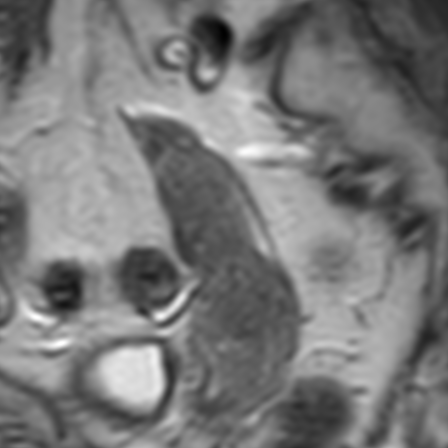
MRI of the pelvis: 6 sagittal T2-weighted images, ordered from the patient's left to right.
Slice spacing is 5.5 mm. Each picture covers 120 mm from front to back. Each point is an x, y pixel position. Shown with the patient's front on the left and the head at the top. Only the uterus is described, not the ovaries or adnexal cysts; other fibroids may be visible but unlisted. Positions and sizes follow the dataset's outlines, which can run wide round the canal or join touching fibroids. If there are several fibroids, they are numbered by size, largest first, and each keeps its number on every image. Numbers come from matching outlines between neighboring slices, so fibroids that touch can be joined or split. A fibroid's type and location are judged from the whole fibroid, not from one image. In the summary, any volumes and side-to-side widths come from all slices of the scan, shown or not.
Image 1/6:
This image runs through the left lateral part of the uterus.
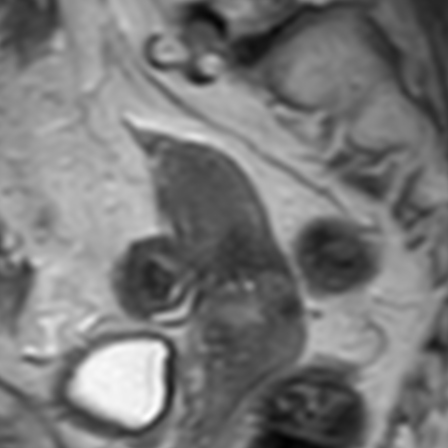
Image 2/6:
The plane lies through the myometrium, with the endometrium out of plane. At least one fibroid is seen. Fibroid 2 at (291, 305): 6 x 5 mm, intramural/subserosal. Fibroid 2 bulges the serosal contour.
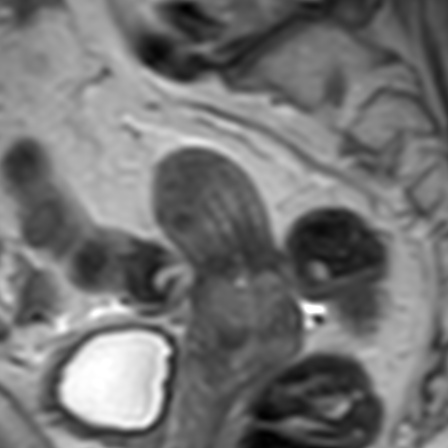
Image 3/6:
This image runs through the endometrial and endocervical canals. At least one fibroid is seen. Fibroid 1 at (178, 221): 7 x 6 mm, intramural.
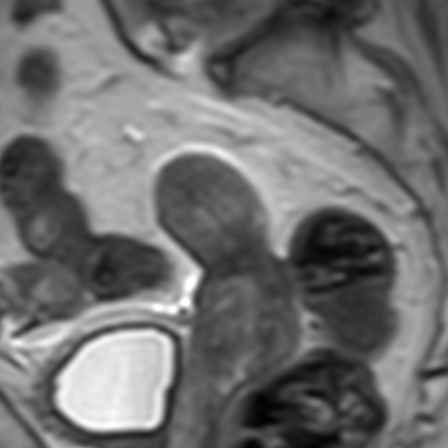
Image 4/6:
Level: through the endocervical canal and the edge of the endometrial canal.
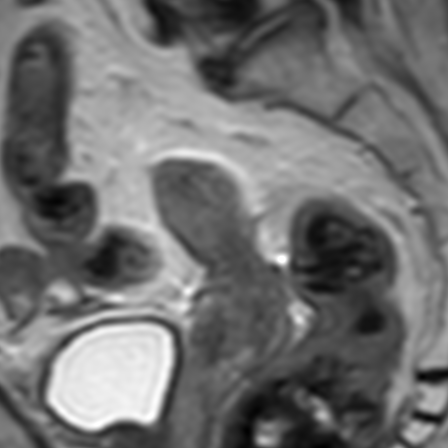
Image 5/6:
Level: through the myometrium beside the endometrial canal.
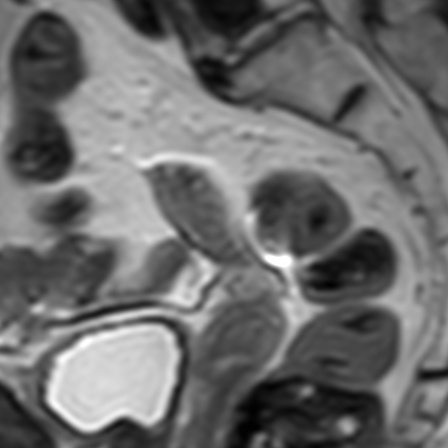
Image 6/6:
The plane lies through the right lateral part of the uterus, away from the endometrium.
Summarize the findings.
The uterus lies anteverted. The uterus measures 59 x 34 mm on its largest sagittal section. At least two fibroids are recorded. Fibroid 1, the largest (image 3): 7 x 6 mm, intramural. Fibroid 2 (image 2): 6 x 5 mm, intramural/subserosal. Pathology after surgery confirmed uterine fibroids.